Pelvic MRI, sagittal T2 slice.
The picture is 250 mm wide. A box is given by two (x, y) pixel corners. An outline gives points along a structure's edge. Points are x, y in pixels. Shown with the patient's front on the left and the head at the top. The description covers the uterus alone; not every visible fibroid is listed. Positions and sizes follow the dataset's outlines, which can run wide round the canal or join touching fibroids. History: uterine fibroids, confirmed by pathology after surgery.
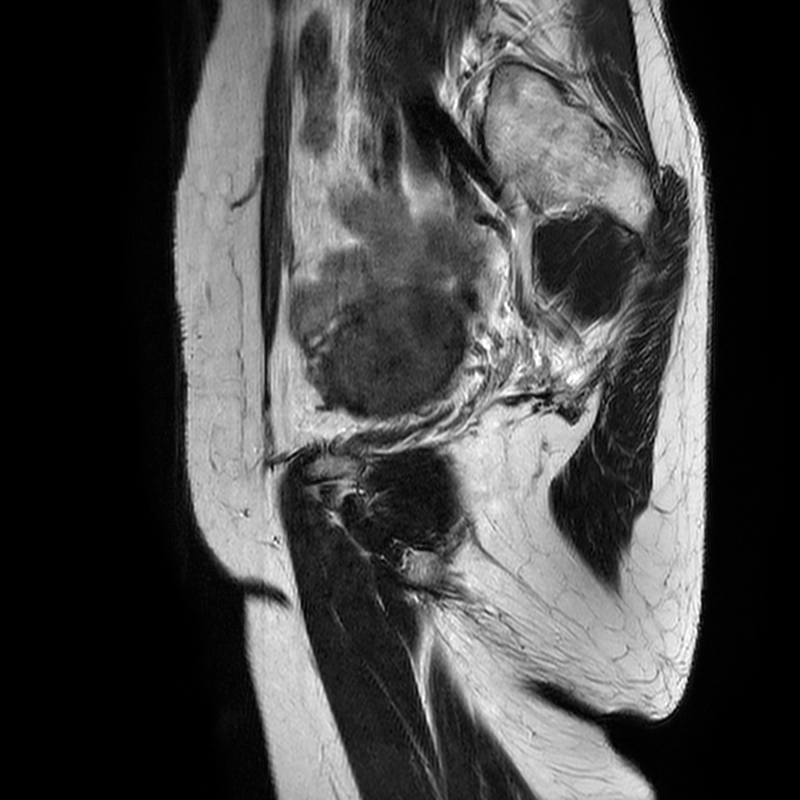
Level: through fibroid tissue at the edge of the uterus. A myoma measures 4.4 x 3.7 cm. It is larger on neighboring slices.
The myoma is seen at box (331, 288)-(464, 412).